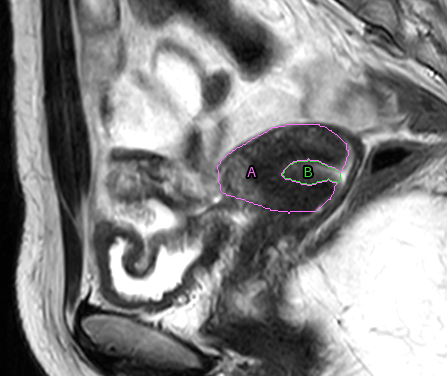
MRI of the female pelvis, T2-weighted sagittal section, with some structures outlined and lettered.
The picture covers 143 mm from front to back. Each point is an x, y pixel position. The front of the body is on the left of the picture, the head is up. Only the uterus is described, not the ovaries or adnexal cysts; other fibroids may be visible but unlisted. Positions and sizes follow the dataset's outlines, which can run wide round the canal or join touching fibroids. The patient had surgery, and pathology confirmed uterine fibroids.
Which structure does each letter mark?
A: cervical stroma
B: endocervical canal
The slice passes through the cervix.